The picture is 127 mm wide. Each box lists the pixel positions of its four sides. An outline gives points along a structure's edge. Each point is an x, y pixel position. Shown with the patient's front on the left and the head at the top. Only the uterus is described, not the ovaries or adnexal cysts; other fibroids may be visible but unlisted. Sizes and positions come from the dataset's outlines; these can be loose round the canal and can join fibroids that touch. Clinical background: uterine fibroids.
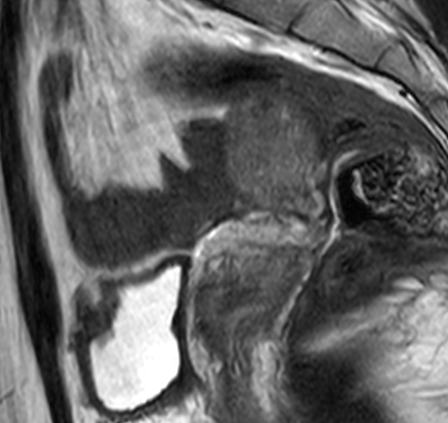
MRI of the uterus, sagittal T2-weighted image, cropped.
The plane lies through the lateral part of the uterus, away from the endometrium.
The uterus with any fibroids (part 1) occupies outline (253, 79) (288, 88) (322, 120) (330, 219) (252, 224) (235, 217) (241, 199) (228, 176) (224, 120) (235, 89).
The uterus with any fibroids (part 2) occupies outline (289, 243) (313, 252) (303, 281) (281, 308) (236, 317) (204, 317) (195, 308) (197, 277) (209, 260) (223, 253) (248, 259).